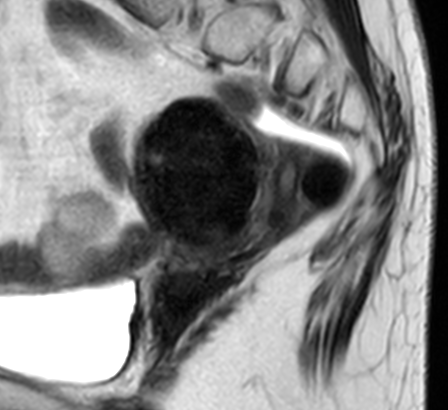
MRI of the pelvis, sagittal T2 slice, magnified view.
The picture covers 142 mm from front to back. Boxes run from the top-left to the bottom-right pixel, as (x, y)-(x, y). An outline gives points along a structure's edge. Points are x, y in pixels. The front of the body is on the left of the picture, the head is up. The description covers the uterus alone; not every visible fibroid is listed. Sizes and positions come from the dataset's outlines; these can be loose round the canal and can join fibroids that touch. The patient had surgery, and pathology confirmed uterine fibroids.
Findings: This image runs through the myometrium, at the margin of the endometrial canal. At least three myomas are seen. Myoma 1: 48 x 40 mm, low in the anterior body, near the isthmus, T2 hypointense to the myometrium. Myoma 2: 16 x 14 mm, in the posterior fundus, T2 hypointense to the myometrium. Myoma 3: 6 x 4 mm, in the posterior uterine body.
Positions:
- Uterus with any fibroids: box (135, 95)-(345, 336)
- Endometrium: box (282, 164)-(293, 198)
- Myoma 1: box (135, 95)-(257, 243)
- Myoma 2: box (304, 161)-(345, 206)
- Myoma 3: box (269, 211)-(282, 226)
Impression: Multiple uterine myomas, the largest 48 x 40 mm in this plane.